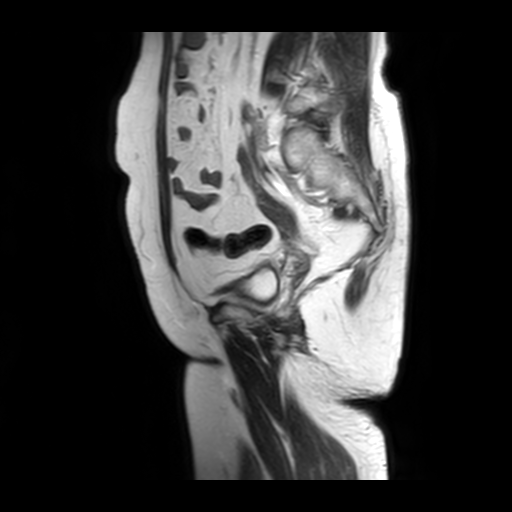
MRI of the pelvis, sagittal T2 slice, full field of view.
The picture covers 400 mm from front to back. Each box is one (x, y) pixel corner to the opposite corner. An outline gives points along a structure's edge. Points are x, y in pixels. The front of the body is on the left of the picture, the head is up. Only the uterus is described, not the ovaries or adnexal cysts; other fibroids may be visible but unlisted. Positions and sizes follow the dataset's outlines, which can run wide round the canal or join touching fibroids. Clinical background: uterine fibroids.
Level: through the lateral part of the uterus.
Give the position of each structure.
The uterus occupies outline 263,196 267,196 277,201 288,210 297,226 297,234 295,238 281,238 277,225 263,213 259,207 258,199 259,197.